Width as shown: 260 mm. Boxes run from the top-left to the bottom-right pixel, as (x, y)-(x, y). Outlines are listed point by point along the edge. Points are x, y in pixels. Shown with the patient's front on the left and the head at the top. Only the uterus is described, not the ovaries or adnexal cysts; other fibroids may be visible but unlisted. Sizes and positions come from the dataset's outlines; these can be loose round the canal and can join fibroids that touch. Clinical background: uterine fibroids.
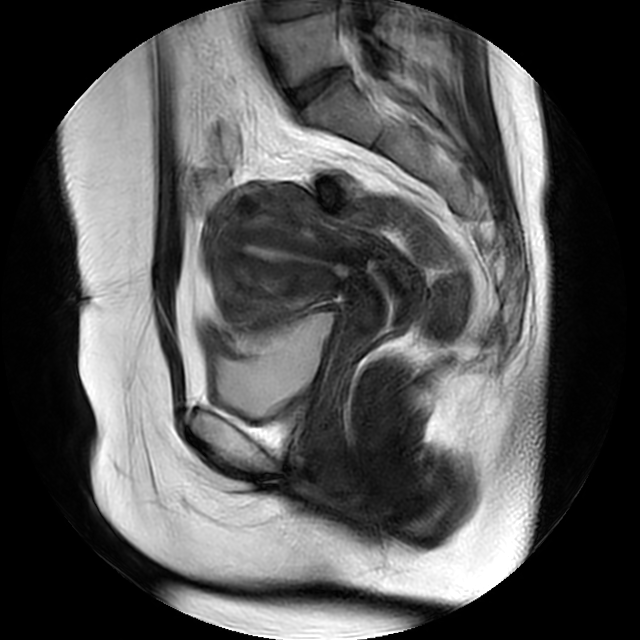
Pelvic MRI, T2-weighted sagittal section, full field of view.
This image runs along the endocervical canal and up the endometrial canal. In this plane the uterus measures 9.5 x 6.2 cm, fibroids included. There is an 8 x 8 mm intramural fibroid in the posterior fundus. The endometrium is about 5 mm thick on this image.
On this image:
- Uterus: box (198, 181)-(423, 335)
- Endometrium: outline (247, 244) (292, 251) (331, 264) (341, 264) (347, 268) (347, 274) (342, 279) (325, 265) (314, 262) (302, 262) (292, 258) (283, 260) (264, 259) (242, 251) (240, 248)
- Endocervical canal: outline (369, 261) (376, 264) (387, 282) (390, 296) (396, 300) (394, 320) (389, 327) (386, 327) (388, 305) (383, 289) (367, 271)
- Fibroid: box (238, 196)-(256, 214)